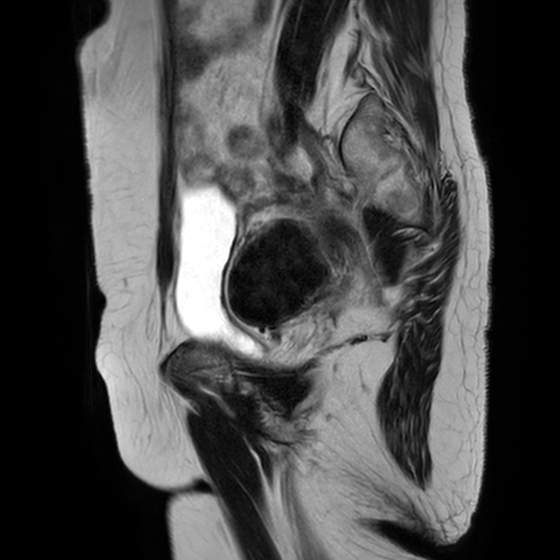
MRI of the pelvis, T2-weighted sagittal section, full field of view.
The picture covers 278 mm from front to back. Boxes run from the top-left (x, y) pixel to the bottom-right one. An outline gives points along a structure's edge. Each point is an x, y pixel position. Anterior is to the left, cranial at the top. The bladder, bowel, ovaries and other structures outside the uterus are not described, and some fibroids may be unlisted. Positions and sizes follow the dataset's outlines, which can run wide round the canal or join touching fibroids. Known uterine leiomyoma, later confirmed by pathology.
The slice passes through the lateral part of the uterus, away from the endometrium. There is a 6.0 x 5.0 cm intramural fibroid. It reaches the serosa. It is T2 hypointense to the myometrium.
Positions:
- Uterus with any fibroids: box (225, 191) to (378, 349)
- Fibroid: box (228, 223) to (330, 341)